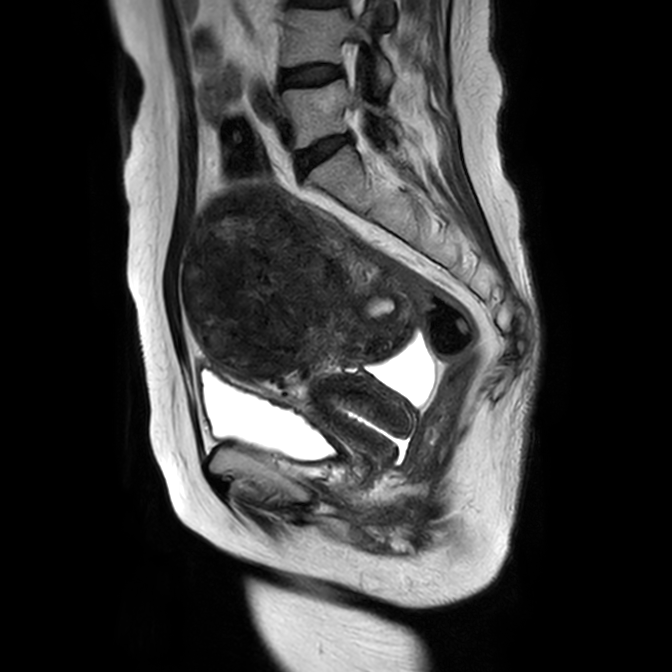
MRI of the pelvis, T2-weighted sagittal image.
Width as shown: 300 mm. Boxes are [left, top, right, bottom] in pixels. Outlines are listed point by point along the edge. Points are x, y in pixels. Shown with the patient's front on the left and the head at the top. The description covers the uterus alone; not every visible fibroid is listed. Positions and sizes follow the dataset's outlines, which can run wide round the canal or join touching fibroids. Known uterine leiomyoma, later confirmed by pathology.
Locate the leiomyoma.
Box [182, 183, 342, 378].
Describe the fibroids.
A leiomyoma in the anterior body measures 88 x 72 mm. It is T2 hypointense to the myometrium.
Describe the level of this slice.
Level: through the endometrial and endocervical canals.